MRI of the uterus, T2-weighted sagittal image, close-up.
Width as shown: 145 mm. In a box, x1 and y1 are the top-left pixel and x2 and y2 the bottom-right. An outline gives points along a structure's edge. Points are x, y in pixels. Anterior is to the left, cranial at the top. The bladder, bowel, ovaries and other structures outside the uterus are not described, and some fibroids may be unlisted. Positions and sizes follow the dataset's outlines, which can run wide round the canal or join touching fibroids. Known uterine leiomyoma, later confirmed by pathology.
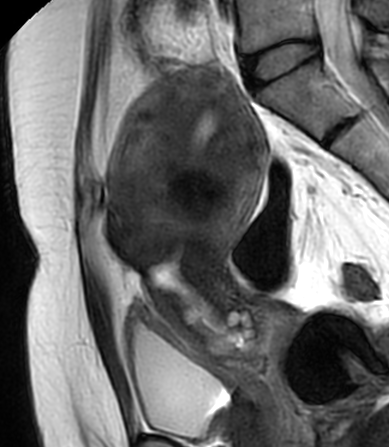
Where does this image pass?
The slice passes through the endometrial and endocervical canals.
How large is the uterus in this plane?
Size of the uterus in this plane: 117 x 67 mm, fibroids included.
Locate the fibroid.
Box x1=167 y1=168 x2=227 y2=220.
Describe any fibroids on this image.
There is a 23 x 19 mm fibroid at (201, 194). This slice cuts it off-center. It is hypointense to the myometrium on T2.